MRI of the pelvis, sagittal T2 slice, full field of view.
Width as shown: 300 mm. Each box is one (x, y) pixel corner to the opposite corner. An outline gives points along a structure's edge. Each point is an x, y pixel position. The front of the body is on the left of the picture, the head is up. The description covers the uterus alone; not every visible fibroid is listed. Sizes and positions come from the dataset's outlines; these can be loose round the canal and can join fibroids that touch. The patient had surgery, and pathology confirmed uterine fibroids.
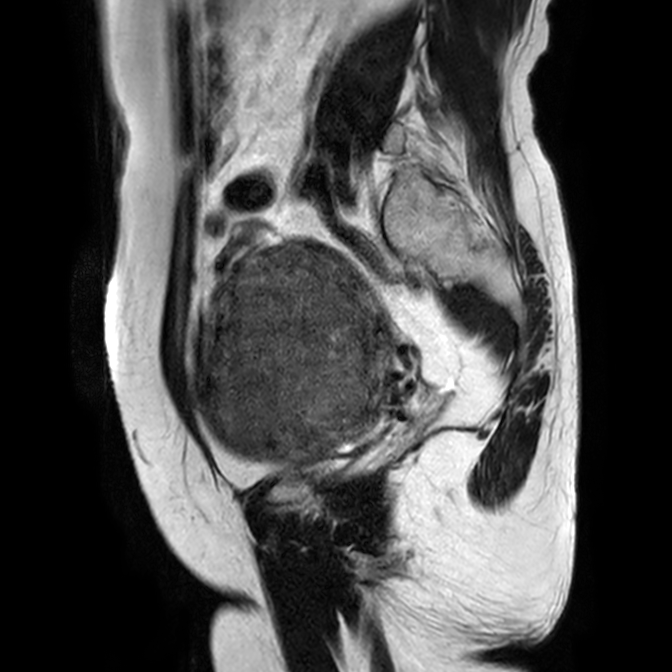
This image runs through the lateral part of the uterus. An 83 x 75 mm fibroid is seen. It is T2 isointense to the myometrium.
Whole uterus: box (191, 236) to (399, 462).
The fibroid lies at box (215, 268) to (366, 445).